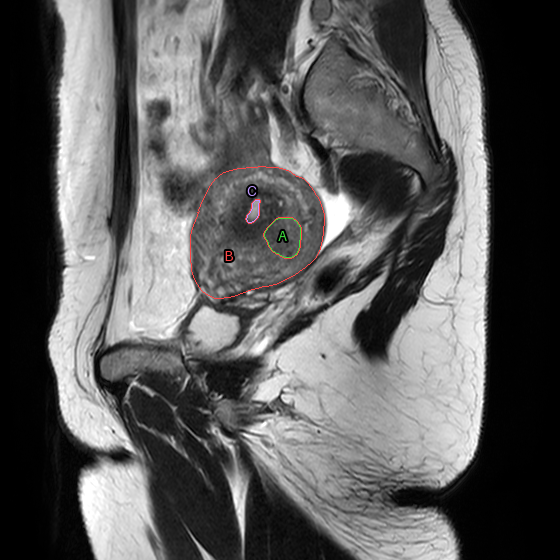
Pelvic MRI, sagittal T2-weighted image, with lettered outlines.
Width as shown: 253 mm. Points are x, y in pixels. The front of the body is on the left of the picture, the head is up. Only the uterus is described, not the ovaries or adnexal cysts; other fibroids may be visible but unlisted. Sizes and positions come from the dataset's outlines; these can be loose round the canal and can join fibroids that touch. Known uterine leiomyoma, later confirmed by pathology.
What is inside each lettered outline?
A: fibroid
B: myometrium
C: endometrial canal
The slice passes through the edge of the endometrial canal. An intramural fibroid high in the posterior body, near the fundus at (283, 236) measures 19 x 17 mm. It is T2 isointense to the myometrium.